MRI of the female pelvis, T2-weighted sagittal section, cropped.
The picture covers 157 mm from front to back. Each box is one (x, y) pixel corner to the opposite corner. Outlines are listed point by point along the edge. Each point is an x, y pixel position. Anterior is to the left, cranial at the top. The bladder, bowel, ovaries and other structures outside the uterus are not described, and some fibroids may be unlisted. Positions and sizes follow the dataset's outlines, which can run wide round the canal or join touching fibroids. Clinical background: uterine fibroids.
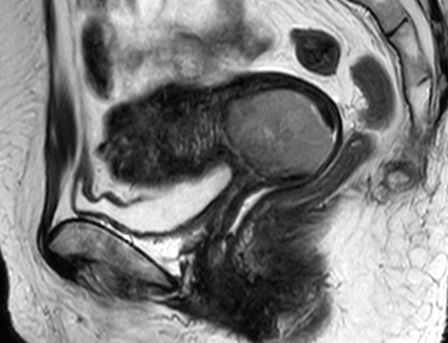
Findings: The slice passes through the lateral part of the uterus. A fibroid measures 3.8 x 3.1 cm. It is of intermediate signal on T2.
Impression: Uterine fibroid, 3.8 x 3.1 cm in this plane.